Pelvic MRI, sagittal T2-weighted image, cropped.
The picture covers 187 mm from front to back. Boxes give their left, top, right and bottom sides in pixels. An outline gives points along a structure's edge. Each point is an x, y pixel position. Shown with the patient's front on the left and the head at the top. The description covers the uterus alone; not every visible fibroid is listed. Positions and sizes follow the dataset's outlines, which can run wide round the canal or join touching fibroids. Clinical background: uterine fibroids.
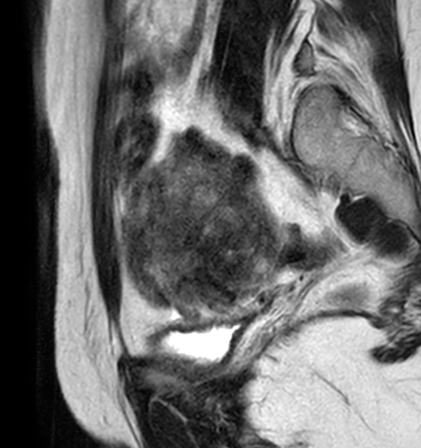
Findings: This image runs through fibroid tissue at the edge of the uterus. A fibroid measures 7.5 x 7.0 cm. It has heterogeneous T2 signal.
Impression: Uterine fibroid, 7.5 x 7.0 cm in this plane.